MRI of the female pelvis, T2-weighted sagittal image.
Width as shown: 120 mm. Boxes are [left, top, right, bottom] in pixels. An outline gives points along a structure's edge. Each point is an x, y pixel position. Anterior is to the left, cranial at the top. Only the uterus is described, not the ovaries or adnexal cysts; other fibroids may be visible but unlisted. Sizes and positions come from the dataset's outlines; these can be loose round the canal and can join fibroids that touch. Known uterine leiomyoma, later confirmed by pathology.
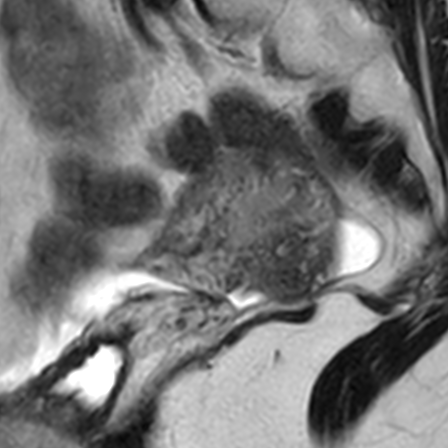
Findings: The slice passes through the lateral part of the uterus, away from the endometrium. There is a 23 x 19 mm intramural/subserosal leiomyoma. On T2 it is hypointense relative to the myometrium.
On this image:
- Whole uterus: outline 220,152 309,167 337,200 335,269 309,295 275,295 247,282 209,287 140,265 164,237 177,187
- Leiomyoma: outline 282,232 302,239 319,239 332,245 325,279 302,299 270,294 254,280 257,252
Impression: Intramural/subserosal uterine leiomyoma, 23 x 19 mm in this plane.